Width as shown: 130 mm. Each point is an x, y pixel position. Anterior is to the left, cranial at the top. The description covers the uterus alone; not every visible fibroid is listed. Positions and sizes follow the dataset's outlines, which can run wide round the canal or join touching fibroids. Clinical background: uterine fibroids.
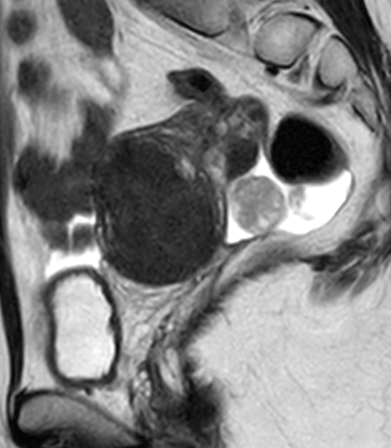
MRI of the pelvis, T2-weighted sagittal image, close-up.
This image runs through the lateral part of the uterus, away from the endometrium. Two fibroids are recorded on this image. Fibroid 1: 5.1 x 4.2 cm. Fibroid 2: 1.6 x 1.1 cm, intramural/subserosal. Both are hypointense to the myometrium on T2.
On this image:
- Myometrium: (198, 136)
- Fibroid 1: (157, 226)
- Fibroid 2: (241, 156)